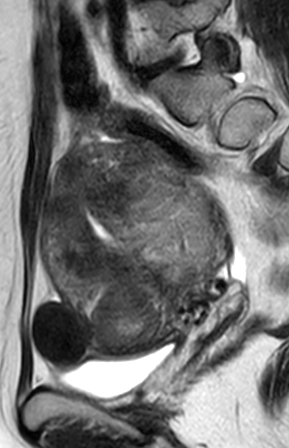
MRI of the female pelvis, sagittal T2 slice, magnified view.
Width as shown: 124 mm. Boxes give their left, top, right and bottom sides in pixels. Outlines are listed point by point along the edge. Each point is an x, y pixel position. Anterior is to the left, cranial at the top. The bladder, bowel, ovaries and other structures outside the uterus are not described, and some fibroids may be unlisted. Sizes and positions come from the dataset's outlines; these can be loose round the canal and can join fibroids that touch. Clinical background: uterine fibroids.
The plane lies through the endometrial canal. At least three fibroids are seen. Fibroid 1 at (176, 226): 5.9 x 4.5 cm, intramural/subserosal, intermediate T2 signal. Fibroid 2 at (128, 319): 3.2 x 3.1 cm, intramural, T2 isointense to the myometrium. Fibroid 3 at (61, 334): 3.0 x 2.5 cm, subserosal, T2 hypointense to the myometrium.